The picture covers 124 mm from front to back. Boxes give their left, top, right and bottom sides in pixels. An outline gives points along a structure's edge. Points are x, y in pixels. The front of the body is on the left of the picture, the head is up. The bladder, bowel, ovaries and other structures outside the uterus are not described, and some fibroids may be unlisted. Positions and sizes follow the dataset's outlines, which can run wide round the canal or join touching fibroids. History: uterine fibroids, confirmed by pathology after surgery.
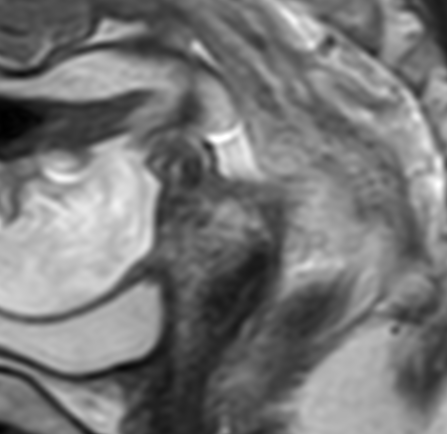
MRI of the uterus, sagittal T2 slice, cropped.
Level: through the lateral part of the uterus.
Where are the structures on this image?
Uterus: outline (166, 130) (195, 132) (211, 148) (214, 169) (274, 216) (274, 251) (224, 314) (190, 301) (161, 269) (161, 187) (145, 169).